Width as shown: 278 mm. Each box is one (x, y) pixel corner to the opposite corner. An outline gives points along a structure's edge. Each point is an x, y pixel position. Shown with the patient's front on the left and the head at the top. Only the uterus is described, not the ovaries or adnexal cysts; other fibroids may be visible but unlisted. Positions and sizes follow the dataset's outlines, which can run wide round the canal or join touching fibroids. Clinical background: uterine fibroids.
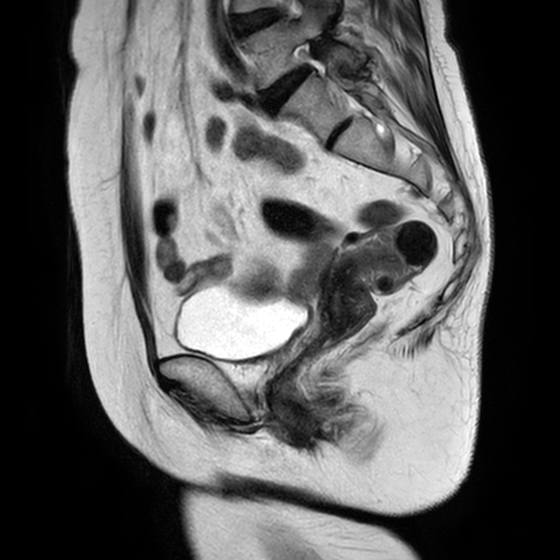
MRI of the pelvis, T2-weighted sagittal section.
This image runs through the cervix and its canal but beside the endometrium. This slice shows at least three fibroids. Fibroid 1 at (415, 242): 26 x 21 mm, intramural/subserosal, T2 hypointense to the myometrium. Fibroid 2 at (384, 282): 9 x 8 mm, intramural, T2 hypointense to the myometrium. Fibroid 3 at (351, 237): 11 x 6 mm.